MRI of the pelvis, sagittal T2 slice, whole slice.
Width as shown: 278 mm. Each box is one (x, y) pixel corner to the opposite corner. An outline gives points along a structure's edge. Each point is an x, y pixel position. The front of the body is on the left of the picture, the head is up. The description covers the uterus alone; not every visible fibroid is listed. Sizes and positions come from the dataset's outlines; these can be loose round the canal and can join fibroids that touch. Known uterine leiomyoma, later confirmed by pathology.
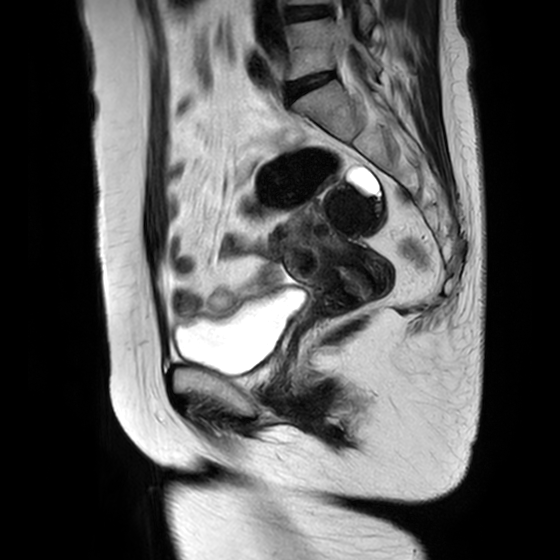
This image runs through the cervix and its canal but beside the endometrium. Three myomas are recorded on this image. Myoma 1 at (305, 262): 16 x 11 mm, intramural, T2 hypointense to the myometrium. Myoma 2 at (321, 231): 8 x 8 mm, intramural. Myoma 3 at (278, 233): 8 x 8 mm, subserosal.